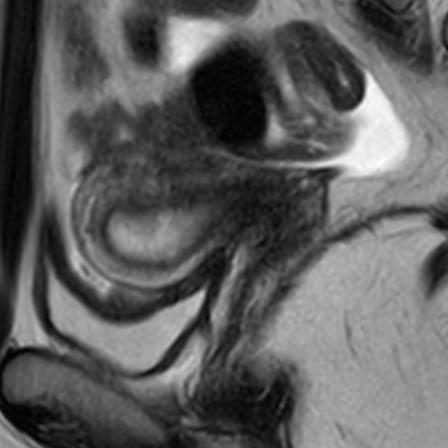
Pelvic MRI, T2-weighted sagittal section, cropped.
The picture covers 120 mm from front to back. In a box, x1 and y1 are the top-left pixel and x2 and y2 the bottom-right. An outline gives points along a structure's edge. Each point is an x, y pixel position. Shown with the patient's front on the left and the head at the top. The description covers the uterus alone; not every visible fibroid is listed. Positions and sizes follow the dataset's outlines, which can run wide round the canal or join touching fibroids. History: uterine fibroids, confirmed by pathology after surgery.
Findings: The plane lies through the endometrial canal. There is a 6 x 4 mm intramural fibroid in the posterior body just below the fundus at (119, 169). The endometrium is about 9 mm thick on this image.
Impression: Intramural uterine fibroid, 6 x 4 mm in this plane.